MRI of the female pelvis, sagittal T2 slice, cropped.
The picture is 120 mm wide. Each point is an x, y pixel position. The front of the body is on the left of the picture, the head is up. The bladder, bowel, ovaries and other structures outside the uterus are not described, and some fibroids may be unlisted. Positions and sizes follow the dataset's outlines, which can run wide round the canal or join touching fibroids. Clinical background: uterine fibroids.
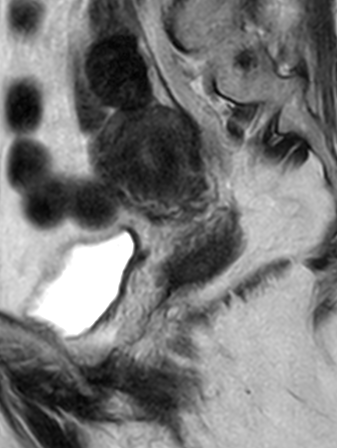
The slice passes through the edge of the endometrial canal.
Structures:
- Myometrium: (176, 190)
- Endometrium: (147, 155)